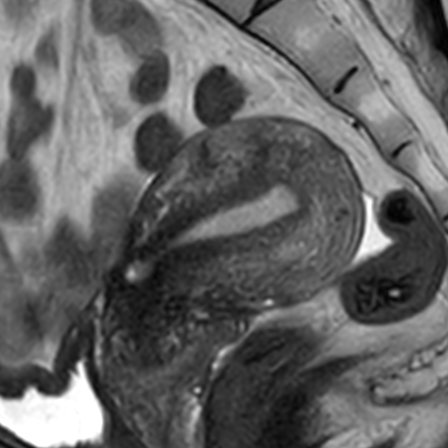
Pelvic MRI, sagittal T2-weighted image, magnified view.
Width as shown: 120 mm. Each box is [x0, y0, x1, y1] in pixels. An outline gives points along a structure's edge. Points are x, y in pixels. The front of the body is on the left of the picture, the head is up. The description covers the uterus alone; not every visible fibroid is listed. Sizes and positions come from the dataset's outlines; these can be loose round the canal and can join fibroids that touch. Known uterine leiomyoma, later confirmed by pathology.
Level: through the endometrial canal. The endometrium is about 7 mm thick on this image.
Positions:
- Whole uterus: box [102, 118, 362, 362]
- Endometrial and endocervical canal: outline 274,185 290,187 300,200 300,209 285,212 250,230 240,230 232,235 212,235 180,245 162,257 144,282 129,284 125,277 137,260 147,260 195,219 222,210 232,204 254,202